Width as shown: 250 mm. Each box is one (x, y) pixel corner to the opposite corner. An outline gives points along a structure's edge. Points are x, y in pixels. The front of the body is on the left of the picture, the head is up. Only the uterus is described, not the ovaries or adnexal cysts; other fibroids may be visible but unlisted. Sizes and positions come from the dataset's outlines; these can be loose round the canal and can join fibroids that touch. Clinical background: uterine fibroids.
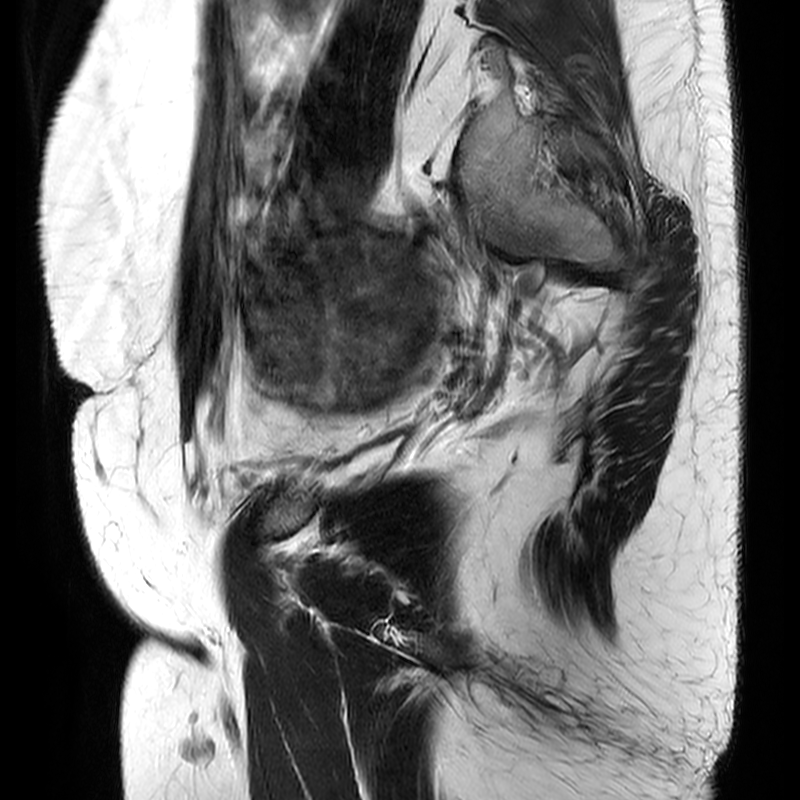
Pelvic MRI, sagittal T2 slice, full field of view.
This image runs through the lateral part of the uterus. A 6.2 x 5.4 cm fibroid is seen.
Uterus with any fibroids: box (235, 170) to (466, 418).
Fibroid: box (249, 226) to (438, 395).